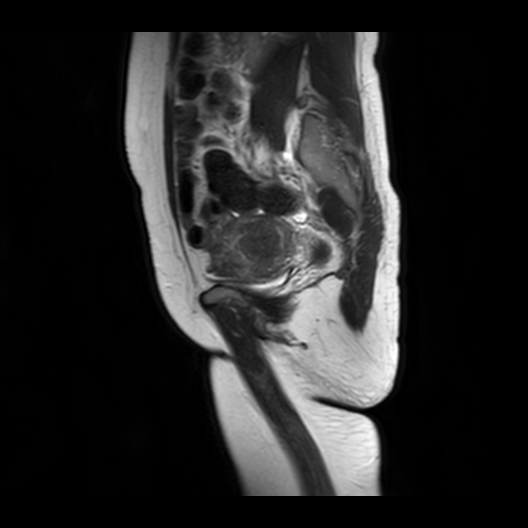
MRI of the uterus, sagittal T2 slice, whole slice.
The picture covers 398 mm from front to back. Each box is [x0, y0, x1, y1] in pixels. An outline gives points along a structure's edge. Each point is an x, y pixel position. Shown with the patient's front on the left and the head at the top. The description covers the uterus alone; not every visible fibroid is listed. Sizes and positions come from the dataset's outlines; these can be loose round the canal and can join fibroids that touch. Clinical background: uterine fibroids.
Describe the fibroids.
A myoma measures 43 x 34 mm. It is T2 hypointense to the myometrium.
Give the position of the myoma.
Box [237, 220, 280, 275].
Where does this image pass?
The plane lies through the lateral part of the uterus.